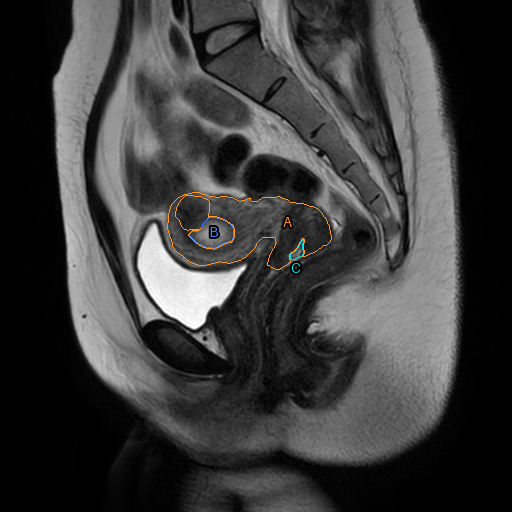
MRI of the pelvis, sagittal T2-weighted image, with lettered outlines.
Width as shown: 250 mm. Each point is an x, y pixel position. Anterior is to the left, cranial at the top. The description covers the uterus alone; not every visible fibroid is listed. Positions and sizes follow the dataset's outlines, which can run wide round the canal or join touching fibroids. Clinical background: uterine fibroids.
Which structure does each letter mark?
A: myometrium and cervical stroma
B: endometrial canal
C: endocervical canal
Level: along the endocervical canal and up the endometrial canal. The uterus is anteverted. A submucosal fibroid in the posterior fundus at (192, 212) measures 18 x 16 mm. It is T2 hypointense to the myometrium.